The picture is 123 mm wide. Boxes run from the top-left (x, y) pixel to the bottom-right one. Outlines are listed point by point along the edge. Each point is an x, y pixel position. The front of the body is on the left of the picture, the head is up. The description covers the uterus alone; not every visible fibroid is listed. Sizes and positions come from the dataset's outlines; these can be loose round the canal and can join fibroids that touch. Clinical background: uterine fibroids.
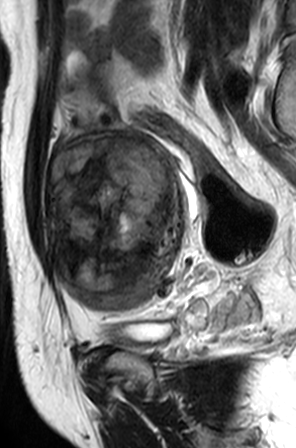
Pelvic MRI, T2-weighted sagittal section.
Findings: This image runs through the lateral part of the uterus, away from the endometrium. There is a 67 x 55 mm intramural/subserosal fibroid. It has heterogeneous T2 signal.
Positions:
- Uterus: box (45, 122) to (186, 307)
- Fibroid: box (45, 136) to (174, 292)
Impression: Intramural/subserosal uterine fibroid, 67 x 55 mm in this plane.